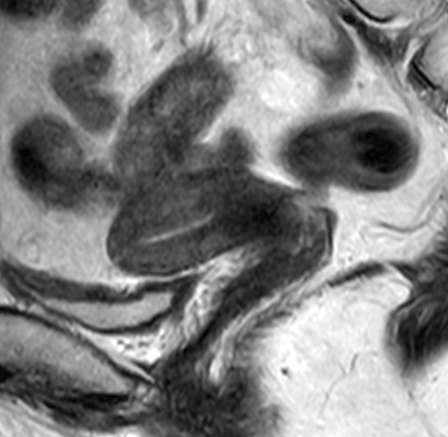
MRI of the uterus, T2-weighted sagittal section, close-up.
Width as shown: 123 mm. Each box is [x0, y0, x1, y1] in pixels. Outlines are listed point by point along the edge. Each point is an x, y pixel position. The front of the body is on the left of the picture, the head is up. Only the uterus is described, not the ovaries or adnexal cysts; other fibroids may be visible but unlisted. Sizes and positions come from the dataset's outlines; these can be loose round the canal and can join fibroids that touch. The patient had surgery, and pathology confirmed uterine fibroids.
Level: through the endometrial canal.
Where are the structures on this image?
The uterus is seen at box [108, 166, 329, 274].
Endometrial canal: outline 212,214 212,218 200,226 189,228 177,235 173,235 163,241 156,241 154,242 140,242 142,239 147,239 156,235 163,235 173,230 182,228 188,225 193,225 195,223 203,221.